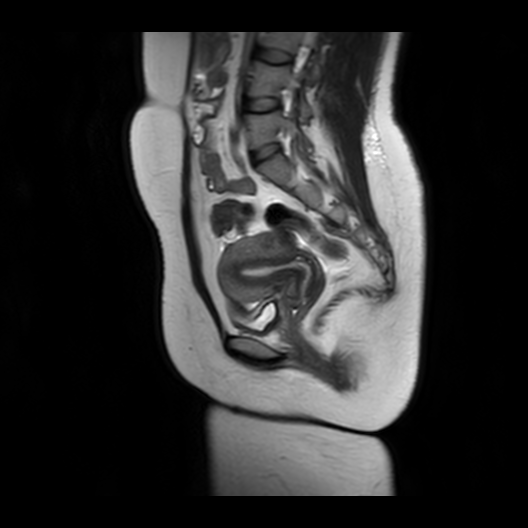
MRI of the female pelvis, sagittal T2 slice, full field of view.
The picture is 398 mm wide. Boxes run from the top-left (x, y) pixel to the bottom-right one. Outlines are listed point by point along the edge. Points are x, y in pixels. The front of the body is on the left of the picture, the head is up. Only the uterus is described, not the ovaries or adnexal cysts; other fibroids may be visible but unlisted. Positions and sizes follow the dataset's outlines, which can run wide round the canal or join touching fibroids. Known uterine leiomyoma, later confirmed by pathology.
The slice passes through the endometrial and endocervical canals. The uterus is anteverted. The uterus is 7.9 x 6.0 cm on this image, leiomyomas included. This slice shows at least two leiomyomas. Leiomyoma 1: 2.6 x 2.3 cm, intramural/subserosal, in the posterior body just above the isthmus. Leiomyoma 2: 7 x 6 mm, intramural/subserosal, in the anterior uterine body. A 3 mm nabothian cyst is seen.
[{"name": "uterus with any fibroids", "at": "outline 279,228 291,232 295,246 311,253 317,260 321,271 314,292 294,307 287,302 288,288 285,285 279,291 250,302 239,303 230,298 223,291 217,273 227,246 244,237"}, {"name": "endometrial and endocervical canal", "at": "outline 299,255 303,256 305,262 310,267 311,270 310,276 304,289 305,300 301,300 300,296 300,286 305,275 305,271 303,269 289,267 280,268 268,275 263,276 244,276 241,274 240,271 244,267 271,266 288,263"}, {"name": "leiomyoma 1", "at": "outline 279,228 291,232 294,236 294,254 292,256 276,257 264,246 266,237 272,230"}, {"name": "leiomyoma 2", "at": "box (272, 285) to (280, 291)"}, {"name": "nabothian cyst", "at": "box (297, 257) to (300, 259)"}]